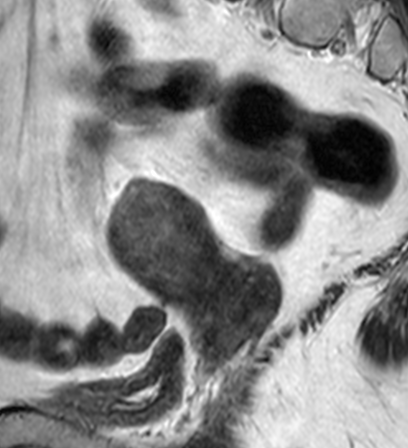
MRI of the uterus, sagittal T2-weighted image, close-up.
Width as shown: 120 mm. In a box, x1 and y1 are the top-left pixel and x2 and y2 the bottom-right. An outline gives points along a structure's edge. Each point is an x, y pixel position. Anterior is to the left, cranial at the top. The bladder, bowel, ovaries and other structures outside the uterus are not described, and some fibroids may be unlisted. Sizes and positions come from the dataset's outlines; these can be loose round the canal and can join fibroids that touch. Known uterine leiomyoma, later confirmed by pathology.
Level: through the myometrium, with the endometrium out of plane.
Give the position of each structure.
The uterus lies at box x1=109 y1=181 x2=274 y2=355.